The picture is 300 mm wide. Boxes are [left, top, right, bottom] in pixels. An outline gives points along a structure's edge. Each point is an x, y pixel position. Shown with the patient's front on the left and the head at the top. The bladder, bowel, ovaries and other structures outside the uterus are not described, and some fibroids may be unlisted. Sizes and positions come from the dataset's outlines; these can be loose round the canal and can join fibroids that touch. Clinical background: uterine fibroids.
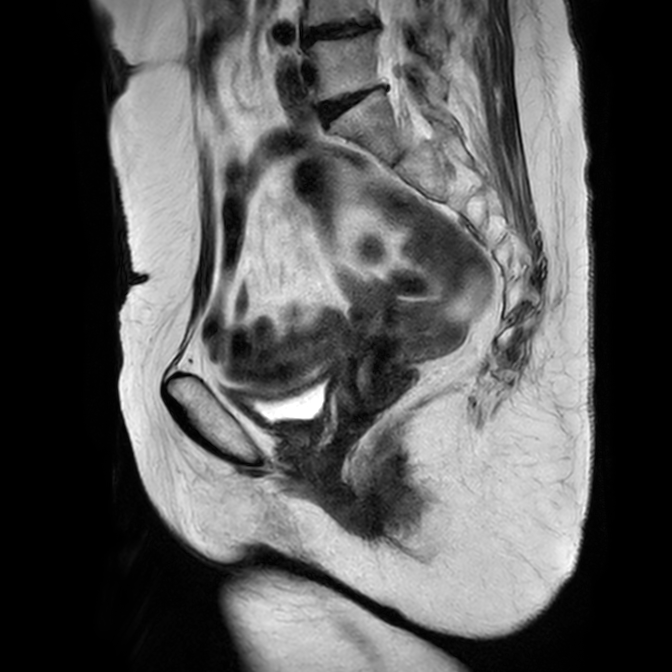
MRI of the female pelvis, T2-weighted sagittal section.
Level: through the endocervical canal and the edge of the endometrial canal. A 10 x 8 mm fibroid is seen in the anterior body at (391, 314).